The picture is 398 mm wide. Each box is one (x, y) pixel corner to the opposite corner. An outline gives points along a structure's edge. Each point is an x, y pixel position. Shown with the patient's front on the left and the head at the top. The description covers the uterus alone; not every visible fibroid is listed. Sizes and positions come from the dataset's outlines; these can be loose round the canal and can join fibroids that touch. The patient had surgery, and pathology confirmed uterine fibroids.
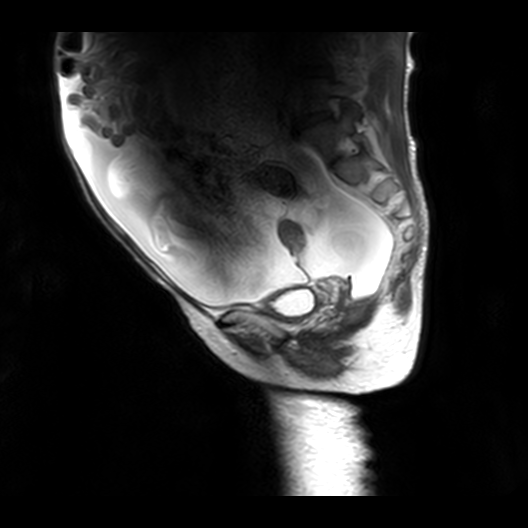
MRI of the pelvis, sagittal T2 slice, full field of view.
This image runs through the lateral part of the uterus, away from the endometrium.
Whole uterus: box (277, 219) to (305, 253).